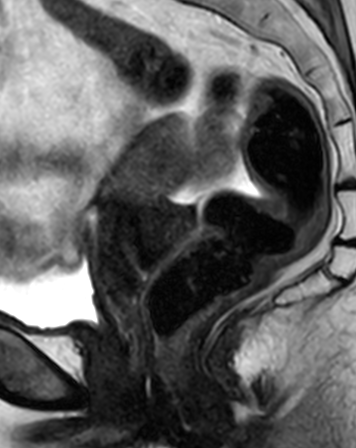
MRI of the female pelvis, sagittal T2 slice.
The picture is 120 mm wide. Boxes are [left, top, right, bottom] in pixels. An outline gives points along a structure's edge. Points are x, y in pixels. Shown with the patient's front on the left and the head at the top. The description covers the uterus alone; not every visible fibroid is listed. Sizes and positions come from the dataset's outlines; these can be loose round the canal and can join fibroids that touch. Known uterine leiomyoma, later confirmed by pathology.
This image runs through the cervix and its canal but beside the endometrium. A fibroid measures 4 x 2 mm.
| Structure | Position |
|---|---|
| whole uterus | box [87, 112, 199, 314] |
| endocervical canal | outline 122,242 131,245 137,251 134,259 139,267 147,273 145,282 121,248 |
| fibroid | box [158, 163, 164, 173] |